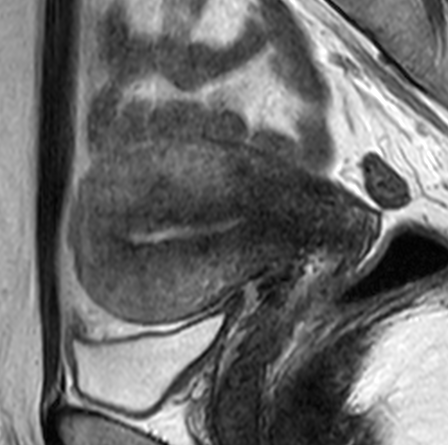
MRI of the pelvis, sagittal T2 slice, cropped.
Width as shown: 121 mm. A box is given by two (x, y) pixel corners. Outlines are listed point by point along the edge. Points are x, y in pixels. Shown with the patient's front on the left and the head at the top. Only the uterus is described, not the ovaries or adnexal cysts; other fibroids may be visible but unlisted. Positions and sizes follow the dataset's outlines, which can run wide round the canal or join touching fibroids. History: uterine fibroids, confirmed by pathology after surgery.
This image runs through the endometrial canal.
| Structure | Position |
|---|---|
| uterus | box (72, 137)-(373, 321) |
| endometrial canal | outline (231, 220) (238, 220) (232, 225) (222, 231) (195, 232) (189, 236) (162, 236) (157, 240) (141, 240) (139, 241) (135, 241) (132, 236) (137, 231) (157, 232) (171, 229) (193, 229) (195, 227) (214, 225) |